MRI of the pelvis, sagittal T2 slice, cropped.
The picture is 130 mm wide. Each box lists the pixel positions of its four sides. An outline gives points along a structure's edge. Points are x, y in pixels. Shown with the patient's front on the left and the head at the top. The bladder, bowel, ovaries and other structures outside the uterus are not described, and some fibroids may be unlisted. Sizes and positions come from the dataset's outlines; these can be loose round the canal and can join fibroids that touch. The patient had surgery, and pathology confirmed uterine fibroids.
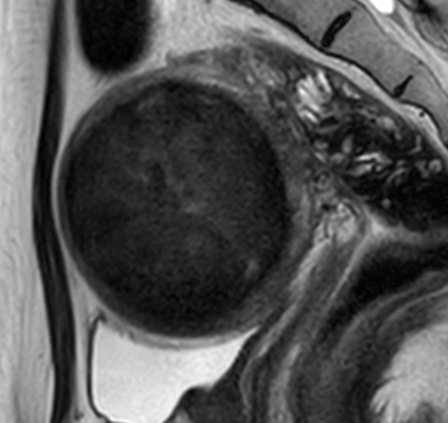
Findings: The plane lies through the lateral part of the uterus, away from the endometrium. A fibroid measures 7.0 x 6.3 cm. It is hypointense to the myometrium on T2.
Impression: Uterine fibroid, 7.0 x 6.3 cm in this plane.